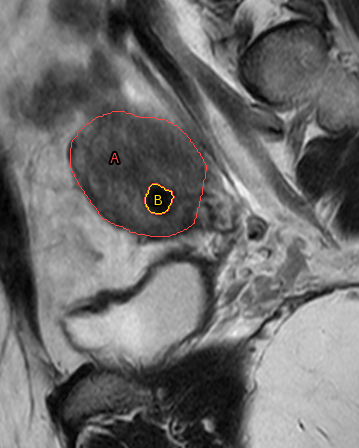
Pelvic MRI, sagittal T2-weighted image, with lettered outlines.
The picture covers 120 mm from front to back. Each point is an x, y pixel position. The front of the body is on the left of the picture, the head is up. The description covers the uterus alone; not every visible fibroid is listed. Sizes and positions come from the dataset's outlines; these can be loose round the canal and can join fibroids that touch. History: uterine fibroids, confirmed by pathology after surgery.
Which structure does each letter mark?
A: myometrium
B: fibroid
The plane lies through the lateral part of the uterus, away from the endometrium. An intramural fibroid at (158, 200) measures 1.1 x 1.0 cm. It is hypointense to the myometrium on T2.